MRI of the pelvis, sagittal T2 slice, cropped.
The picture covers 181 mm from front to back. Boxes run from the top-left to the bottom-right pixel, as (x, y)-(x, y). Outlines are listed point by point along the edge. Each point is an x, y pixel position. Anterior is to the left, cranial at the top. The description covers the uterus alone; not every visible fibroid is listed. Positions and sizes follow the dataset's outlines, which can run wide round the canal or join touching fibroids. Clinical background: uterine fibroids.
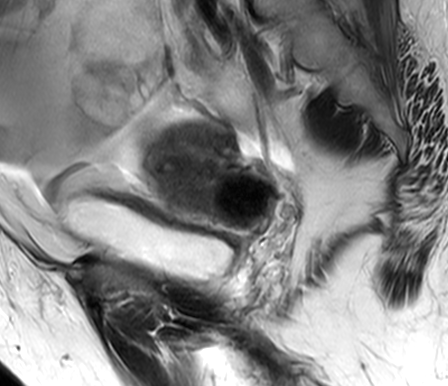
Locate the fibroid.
Box (221, 179)-(269, 224).
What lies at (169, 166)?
Endometrium.
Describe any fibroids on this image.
A 21 x 19 mm intramural fibroid is seen at (243, 201). On T2 it is hypointense relative to the myometrium.
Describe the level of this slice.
The slice passes through the myometrium, at the margin of the endometrial canal.